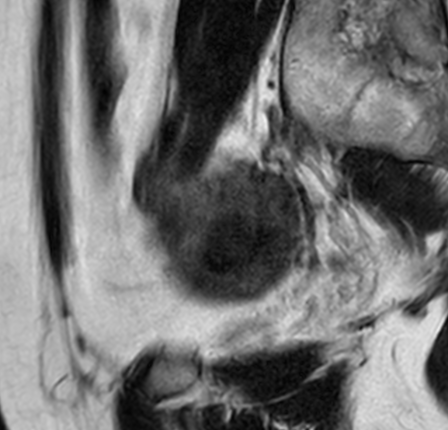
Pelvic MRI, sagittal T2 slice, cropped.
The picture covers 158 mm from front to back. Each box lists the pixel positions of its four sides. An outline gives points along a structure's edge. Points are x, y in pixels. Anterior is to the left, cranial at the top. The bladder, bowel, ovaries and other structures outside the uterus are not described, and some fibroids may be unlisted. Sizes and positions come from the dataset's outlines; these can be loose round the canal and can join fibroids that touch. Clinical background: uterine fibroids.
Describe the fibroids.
A fibroid at (229, 242) measures 26 x 19 mm. It is larger on neighboring slices. It is hypointense to the myometrium on T2.
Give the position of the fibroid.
Box left=198, top=216, right=263, bottom=273.
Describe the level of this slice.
The slice passes through the lateral part of the uterus, away from the endometrium.